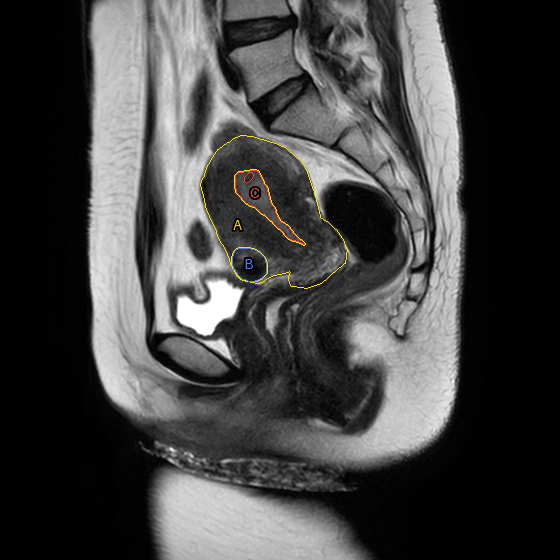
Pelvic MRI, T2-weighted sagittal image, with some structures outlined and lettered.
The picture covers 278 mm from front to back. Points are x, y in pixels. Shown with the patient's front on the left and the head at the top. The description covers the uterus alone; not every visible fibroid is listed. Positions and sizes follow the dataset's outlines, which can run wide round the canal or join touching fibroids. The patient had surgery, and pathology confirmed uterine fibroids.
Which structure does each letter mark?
A: myometrium
B: fibroid 1
C: endometrial canal
The slice passes through the endometrial canal. At least two fibroids are seen. Fibroid 1 at (249, 264): 2.0 x 1.6 cm, intramural/subserosal, in the anterior body just above the isthmus, heterogeneous T2 signal. Fibroid 2 at (250, 175): 6 x 3 mm, submucosal.